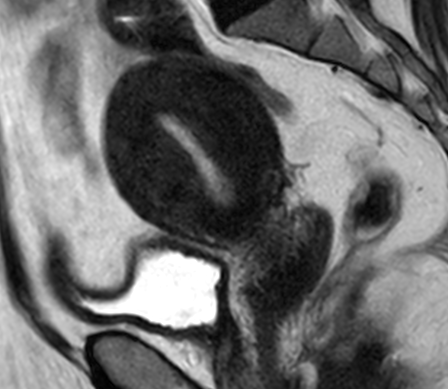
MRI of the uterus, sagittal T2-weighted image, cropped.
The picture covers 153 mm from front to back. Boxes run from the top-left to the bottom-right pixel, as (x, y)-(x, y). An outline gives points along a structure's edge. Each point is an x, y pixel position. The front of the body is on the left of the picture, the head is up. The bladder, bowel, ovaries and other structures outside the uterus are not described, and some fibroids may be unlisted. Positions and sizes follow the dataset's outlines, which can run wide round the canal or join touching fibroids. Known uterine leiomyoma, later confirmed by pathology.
The slice passes through the endometrial canal. A 17 x 14 mm intramural leiomyoma is seen in the anterior uterine body. It is about isointense to the myometrium on T2. Endometrial thickness is about 5 mm here.
Positions:
- Uterus (part 1): box (105, 61)-(280, 246)
- Uterus (part 2): box (266, 237)-(322, 301)
- Endometrium: outline (159, 115) (170, 115) (186, 128) (205, 157) (227, 182) (230, 189) (229, 201) (215, 199) (205, 189) (204, 178) (194, 157) (160, 124)
- Leiomyoma: box (140, 157)-(176, 205)